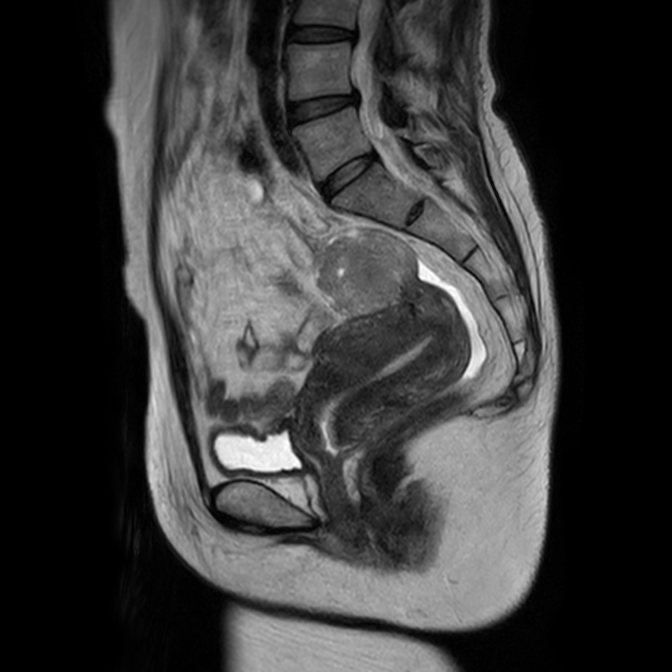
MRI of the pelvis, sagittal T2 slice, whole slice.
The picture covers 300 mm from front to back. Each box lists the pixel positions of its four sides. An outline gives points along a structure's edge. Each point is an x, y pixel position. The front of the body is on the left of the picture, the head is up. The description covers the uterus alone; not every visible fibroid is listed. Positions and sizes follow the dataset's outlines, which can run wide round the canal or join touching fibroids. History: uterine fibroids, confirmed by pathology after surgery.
Level: through the endometrial and endocervical canals. The uterus is retroverted. In this plane the uterus measures 10.6 x 7.8 cm, fibroids included. A subserosal fibroid off the anterior fundus measures 4.6 x 4.1 cm. It has intermediate T2 signal.
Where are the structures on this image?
The uterus with any fibroids occupies outline (354, 228) (377, 230) (404, 242) (415, 257) (415, 278) (450, 295) (467, 337) (469, 363) (459, 383) (414, 408) (366, 408) (361, 414) (366, 436) (337, 456) (305, 454) (292, 443) (291, 406) (314, 362) (320, 334) (348, 318) (317, 286) (321, 255) (332, 236).
The endometrial and endocervical canal lies at outline (431, 334) (435, 335) (434, 339) (418, 358) (396, 372) (371, 380) (338, 407) (334, 415) (334, 433) (340, 445) (339, 453) (332, 456) (322, 450) (320, 434) (313, 420) (312, 406) (358, 387) (369, 379) (380, 365) (419, 344).
The fibroid lies at outline (354, 228) (377, 230) (394, 237) (414, 254) (414, 283) (400, 304) (386, 312) (346, 316) (330, 304) (317, 286) (321, 255) (328, 240) (341, 231).